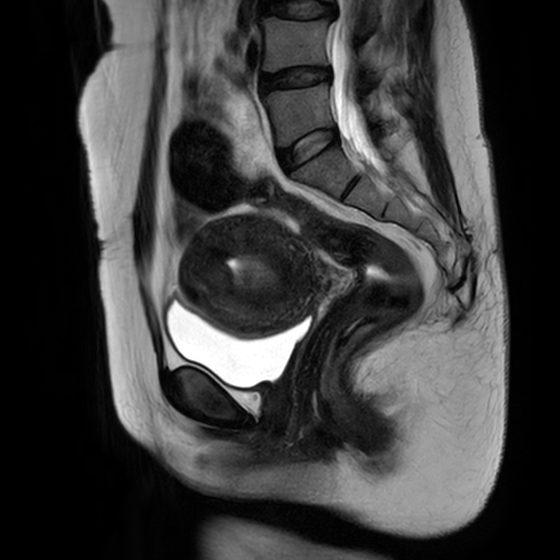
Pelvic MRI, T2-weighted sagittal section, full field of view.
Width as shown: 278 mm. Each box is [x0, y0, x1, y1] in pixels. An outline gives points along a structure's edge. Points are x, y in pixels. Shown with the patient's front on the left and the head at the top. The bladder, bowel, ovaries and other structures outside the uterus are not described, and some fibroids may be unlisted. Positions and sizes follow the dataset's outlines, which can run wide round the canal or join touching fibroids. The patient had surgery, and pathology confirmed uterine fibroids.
The slice passes through the body of the uterus and its endometrium. The endometrium is about 7 mm thick on this image.
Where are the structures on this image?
The whole uterus lies at box [179, 215, 331, 332].
The endometrial canal occupies box [227, 259, 278, 283].